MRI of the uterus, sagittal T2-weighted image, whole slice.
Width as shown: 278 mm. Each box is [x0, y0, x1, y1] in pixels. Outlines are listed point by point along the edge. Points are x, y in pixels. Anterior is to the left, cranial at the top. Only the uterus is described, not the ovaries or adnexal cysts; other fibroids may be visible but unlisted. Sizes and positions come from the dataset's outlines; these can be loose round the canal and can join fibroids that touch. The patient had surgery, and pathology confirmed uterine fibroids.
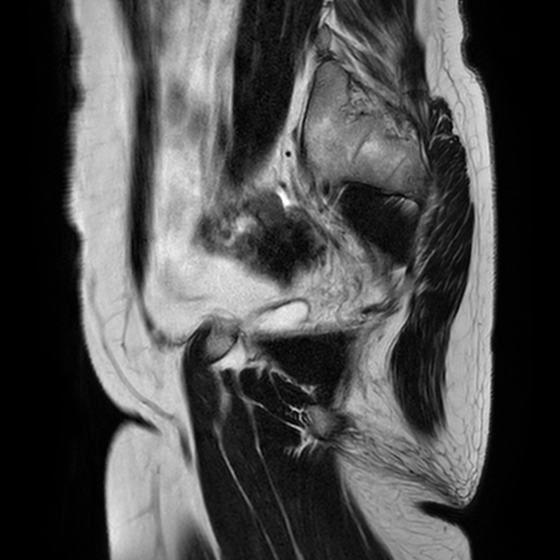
This image runs through the lateral part of the uterus, away from the endometrium. A fibroid measures 3.6 x 3.5 cm. It is larger on neighboring slices. It is T2 hypointense to the myometrium.
Uterus: box [199, 193, 316, 287].
The fibroid is seen at box [248, 220, 316, 287].